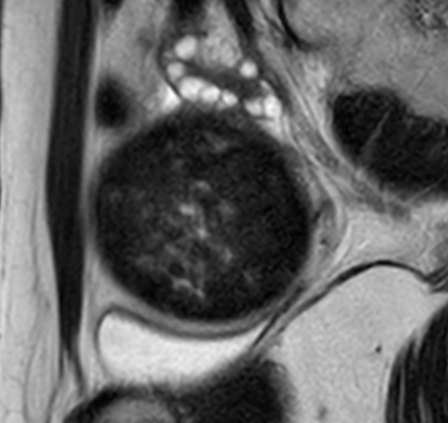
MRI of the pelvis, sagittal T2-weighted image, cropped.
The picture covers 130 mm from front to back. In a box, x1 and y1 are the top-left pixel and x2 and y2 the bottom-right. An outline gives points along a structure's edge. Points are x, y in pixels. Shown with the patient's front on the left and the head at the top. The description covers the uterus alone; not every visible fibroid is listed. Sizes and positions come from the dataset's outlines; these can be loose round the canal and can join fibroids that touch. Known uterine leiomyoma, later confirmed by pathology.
Findings: The slice passes through the lateral part of the uterus. A 64 x 57 mm intramural/subserosal myoma is seen. It bulges the serosal contour. It is heterogeneous on T2, with areas of lower and higher signal.
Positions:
- Uterus with any fibroids: outline 190,108 242,116 287,145 310,201 307,267 278,301 235,324 185,326 156,316 111,284 91,245 90,182 104,151
- Myoma: outline 205,117 270,147 307,222 306,252 289,282 267,301 218,318 144,301 121,282 97,238 105,164 139,138
Impression: Intramural/subserosal uterine myoma, 64 x 57 mm in this plane.